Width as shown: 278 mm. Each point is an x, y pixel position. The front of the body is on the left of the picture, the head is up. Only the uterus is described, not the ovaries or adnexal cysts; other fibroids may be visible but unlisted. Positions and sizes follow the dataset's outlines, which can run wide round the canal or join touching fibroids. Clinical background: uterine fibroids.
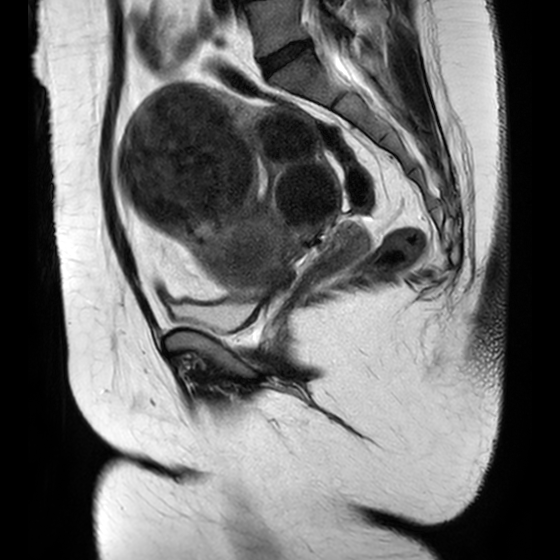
MRI of the uterus, sagittal T2-weighted image, whole slice.
Findings: The plane lies through the endometrial canal. At least four myomas are seen. Myoma 1: 76 x 68 mm, transmural (submucosal/subserosal), in the fundus, T2 hypointense to the myometrium. Myoma 2: 32 x 31 mm, in the posterior uterine body, T2 hypointense to the myometrium. Myoma 3: 32 x 25 mm, in the posterior fundus, T2 hypointense to the myometrium. Myoma 4: 23 x 20 mm, intramural, in the anterior uterine body.
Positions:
- Myometrium: (286, 243)
- Endometrial canal: (262, 173)
- Myoma 1: (185, 163)
- Myoma 2: (305, 194)
- Myoma 3: (284, 137)
- Myoma 4: (245, 248)
Impression: Uterine myomas; the largest on this image measures 76 x 68 mm.